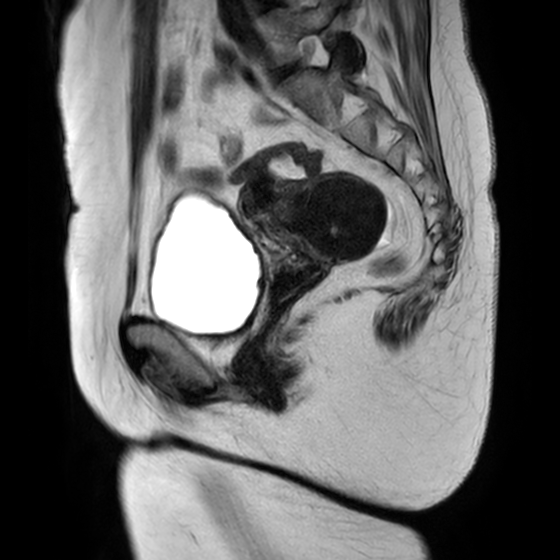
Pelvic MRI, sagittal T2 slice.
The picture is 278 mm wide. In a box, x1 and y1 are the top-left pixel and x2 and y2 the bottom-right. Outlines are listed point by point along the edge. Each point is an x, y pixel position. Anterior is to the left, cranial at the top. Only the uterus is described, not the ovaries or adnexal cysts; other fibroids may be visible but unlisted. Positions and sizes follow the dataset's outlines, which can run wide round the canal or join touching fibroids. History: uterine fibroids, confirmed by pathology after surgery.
Level: through the lateral part of the uterus, away from the endometrium. This slice shows at least two myomas. Myoma 1 at (341, 218): 5.0 x 4.3 cm, intramural/subserosal. Myoma 2 at (260, 192): 2.3 x 1.9 cm, intramural/subserosal. Both are T2 hypointense to the myometrium.